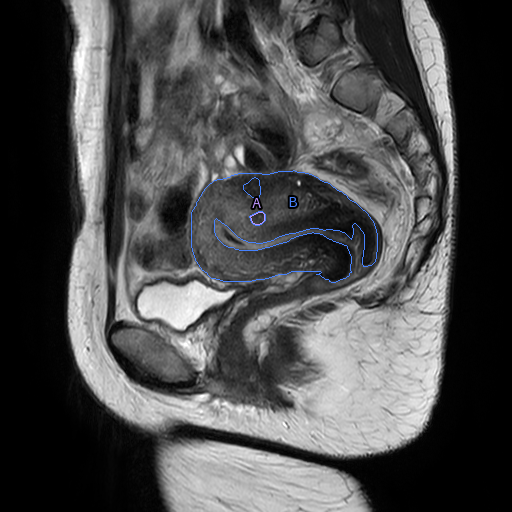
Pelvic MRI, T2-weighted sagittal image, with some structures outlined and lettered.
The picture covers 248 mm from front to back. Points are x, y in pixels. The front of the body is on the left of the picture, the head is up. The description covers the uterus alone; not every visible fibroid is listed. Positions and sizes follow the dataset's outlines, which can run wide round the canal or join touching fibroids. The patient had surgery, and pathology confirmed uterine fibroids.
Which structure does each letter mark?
A: fibroid 2
B: myometrium and cervical stroma
The slice passes along the endocervical canal and up the endometrial canal. Anteverted uterus. In this plane the uterus measures 93 x 62 mm, fibroids included. At least two fibroids are seen. Fibroid 1 at (252, 188): 11 x 8 mm, in the posterior uterine body, T2 hypointense to the myometrium. Fibroid 2 at (258, 218): 8 x 7 mm, intramural, in the posterior uterine body. The endometrium is about 4 mm thick on this image.